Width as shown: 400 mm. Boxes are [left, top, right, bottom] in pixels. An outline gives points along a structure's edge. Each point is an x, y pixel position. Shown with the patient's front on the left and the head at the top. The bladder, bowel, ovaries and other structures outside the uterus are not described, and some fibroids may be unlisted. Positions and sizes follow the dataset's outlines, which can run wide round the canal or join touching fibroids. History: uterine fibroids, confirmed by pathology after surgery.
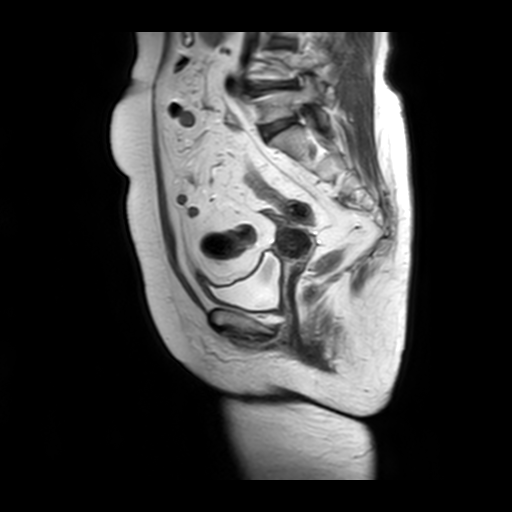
MRI of the pelvis, sagittal T2-weighted image.
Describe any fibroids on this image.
An intramural/subserosal myoma at (294, 243) measures 30 x 23 mm. It lies mostly within the myometrium and has a subserosal part. On T2 it is hypointense relative to the myometrium.
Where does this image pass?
Level: through the lateral part of the uterus, away from the endometrium.
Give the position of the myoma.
Box [277, 228, 311, 257].